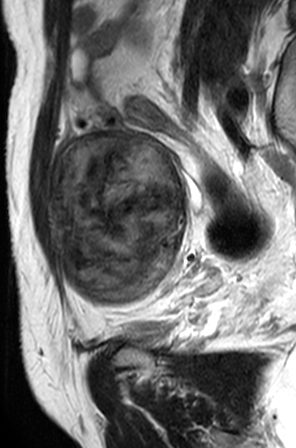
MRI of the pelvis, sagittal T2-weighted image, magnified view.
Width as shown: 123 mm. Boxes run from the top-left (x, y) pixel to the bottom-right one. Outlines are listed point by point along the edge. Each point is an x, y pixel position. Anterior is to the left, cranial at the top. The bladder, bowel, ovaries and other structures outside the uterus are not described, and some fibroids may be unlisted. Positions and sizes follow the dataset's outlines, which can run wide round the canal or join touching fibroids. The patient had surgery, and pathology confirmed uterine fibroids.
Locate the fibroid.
Box (50, 138) to (177, 288).
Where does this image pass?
This image runs through the lateral part of the uterus, away from the endometrium.
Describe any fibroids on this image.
There is a 6.4 x 5.9 cm intramural/subserosal fibroid. It lies mostly within the myometrium and has a subserosal part.